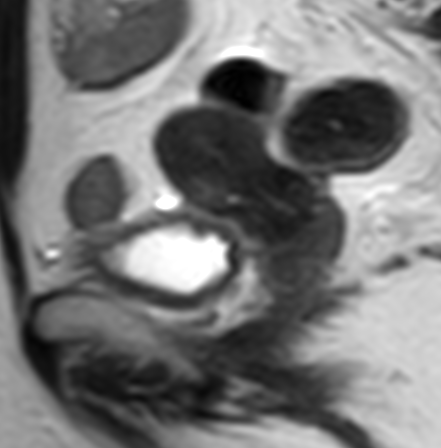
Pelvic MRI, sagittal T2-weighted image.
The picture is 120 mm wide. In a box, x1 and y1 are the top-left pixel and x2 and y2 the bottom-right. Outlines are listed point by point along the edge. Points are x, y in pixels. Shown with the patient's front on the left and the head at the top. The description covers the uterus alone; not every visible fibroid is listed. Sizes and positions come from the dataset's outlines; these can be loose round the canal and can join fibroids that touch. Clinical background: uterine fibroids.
Level: through the uterine canal.
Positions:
- Uterus with any fibroids: box x1=155 y1=108 x2=310 y2=243
- Uterine canal (part 1): outline 262,192 264,192 267,195 276,198 281,203 284,203 292,209 295,209 295,212 287,212 284,209 276,206 276,203 264,192
- Uterine canal (part 2): outline 198,137 201,137 212,148 215,148 226,162 212,151 203,148 203,145 198,140